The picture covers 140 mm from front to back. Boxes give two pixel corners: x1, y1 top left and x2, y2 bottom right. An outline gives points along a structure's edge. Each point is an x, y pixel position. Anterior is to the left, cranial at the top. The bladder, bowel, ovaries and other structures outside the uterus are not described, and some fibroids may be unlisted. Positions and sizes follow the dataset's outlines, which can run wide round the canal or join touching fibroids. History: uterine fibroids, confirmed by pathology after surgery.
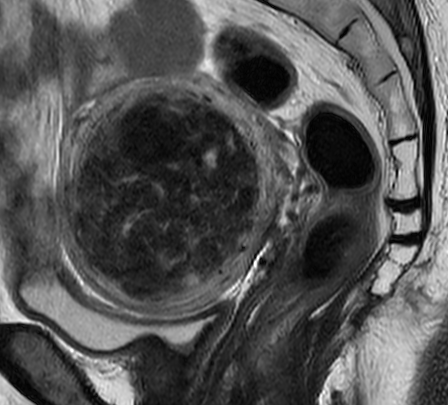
MRI of the uterus, T2-weighted sagittal section.
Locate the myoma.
Box x1=70 y1=89 x2=262 y2=299.
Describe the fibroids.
There is a 6.7 x 6.0 cm myoma. On T2 it is hypointense relative to the myometrium.
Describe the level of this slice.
The slice passes through the lateral part of the uterus.